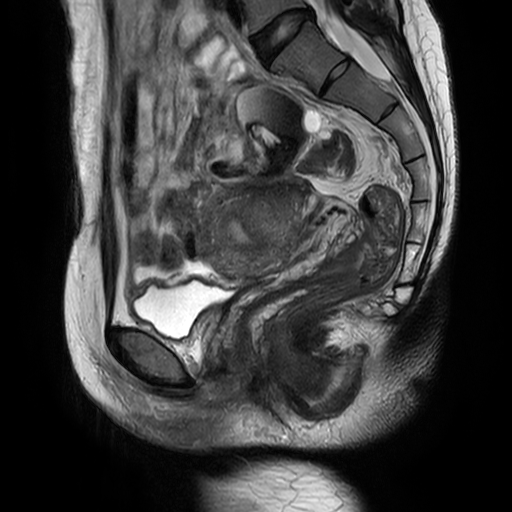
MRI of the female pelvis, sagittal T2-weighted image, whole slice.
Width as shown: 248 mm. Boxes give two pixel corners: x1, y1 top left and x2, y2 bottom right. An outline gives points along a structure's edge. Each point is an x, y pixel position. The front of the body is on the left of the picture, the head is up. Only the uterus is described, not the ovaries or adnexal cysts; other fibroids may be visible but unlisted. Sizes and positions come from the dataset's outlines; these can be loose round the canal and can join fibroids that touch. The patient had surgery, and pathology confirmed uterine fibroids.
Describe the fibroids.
A 2.5 x 1.5 cm intramural fibroid is seen in the posterior body just above the isthmus at (279, 210). It is T2 isointense to the myometrium.
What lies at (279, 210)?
Fibroid.
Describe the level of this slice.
This image runs through the endometrial canal.
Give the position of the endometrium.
Box x1=228 y1=219 x2=256 y2=244.